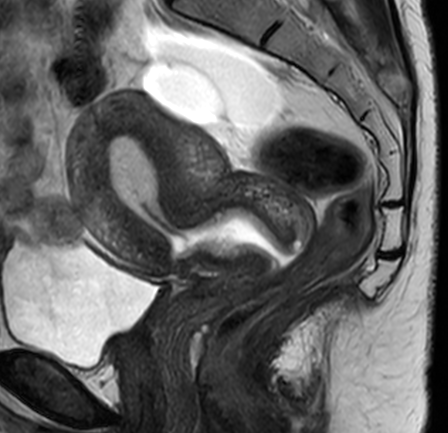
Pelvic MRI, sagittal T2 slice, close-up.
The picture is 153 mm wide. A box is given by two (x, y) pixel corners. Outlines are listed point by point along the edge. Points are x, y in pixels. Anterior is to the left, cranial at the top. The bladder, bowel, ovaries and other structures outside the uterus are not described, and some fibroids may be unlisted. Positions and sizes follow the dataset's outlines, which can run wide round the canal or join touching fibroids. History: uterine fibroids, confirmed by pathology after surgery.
This image runs along the endocervical canal and up the endometrial canal. The endometrium is about 12 mm thick on this image. There is a nabothian cyst of 4 mm.
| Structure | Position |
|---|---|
| whole uterus | outline (122, 91) (136, 91) (169, 118) (199, 129) (231, 172) (270, 179) (299, 199) (308, 221) (298, 248) (256, 275) (179, 278) (151, 273) (107, 247) (74, 202) (65, 138) (85, 109) |
| endometrial and endocervical canal | outline (119, 136) (135, 142) (151, 162) (155, 175) (155, 196) (163, 217) (170, 224) (192, 227) (224, 209) (240, 207) (267, 231) (287, 257) (282, 261) (274, 261) (257, 254) (210, 251) (173, 256) (169, 238) (134, 213) (112, 187) (108, 177) (108, 149) (111, 139) |
| nabothian cyst | box (292, 241)-(300, 250) |